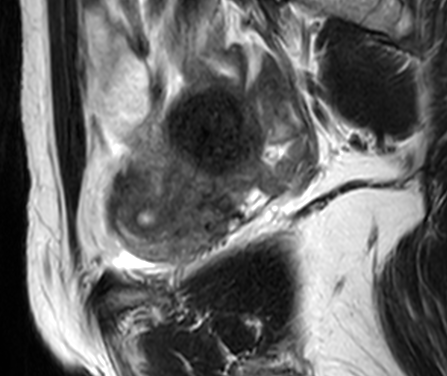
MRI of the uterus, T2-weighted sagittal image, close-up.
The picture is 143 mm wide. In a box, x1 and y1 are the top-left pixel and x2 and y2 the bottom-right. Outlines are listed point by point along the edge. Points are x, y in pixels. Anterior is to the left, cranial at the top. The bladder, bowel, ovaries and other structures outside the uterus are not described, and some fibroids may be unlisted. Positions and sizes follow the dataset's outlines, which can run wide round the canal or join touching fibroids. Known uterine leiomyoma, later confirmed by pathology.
The plane lies through the myometrium, at the margin of the endometrial canal. A fibroid low in the posterior body, near the isthmus measures 2.8 x 2.5 cm. It is T2 hypointense to the myometrium.
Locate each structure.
The whole uterus occupies outline 219,79 237,88 255,117 258,190 208,248 144,258 106,220 116,166 175,97.
The endometrial canal occupies box x1=138 y1=211 x2=154 y2=225.
The fibroid lies at outline 202,94 226,94 238,106 249,141 243,160 231,169 208,170 191,164 170,135 173,111.